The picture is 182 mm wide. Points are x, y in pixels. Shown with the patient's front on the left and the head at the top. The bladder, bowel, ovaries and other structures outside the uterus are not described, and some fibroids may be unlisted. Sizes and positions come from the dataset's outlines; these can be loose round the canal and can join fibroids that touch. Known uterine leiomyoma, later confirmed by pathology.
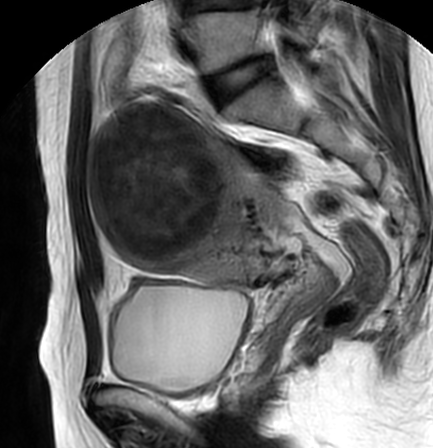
MRI of the pelvis, sagittal T2-weighted image, magnified view.
The plane lies through the lateral part of the uterus, away from the endometrium. There is a 67 x 54 mm intramural/subserosal fibroid. On T2 it is hypointense relative to the myometrium.
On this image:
- Myometrium: (246, 247)
- Fibroid: (163, 187)